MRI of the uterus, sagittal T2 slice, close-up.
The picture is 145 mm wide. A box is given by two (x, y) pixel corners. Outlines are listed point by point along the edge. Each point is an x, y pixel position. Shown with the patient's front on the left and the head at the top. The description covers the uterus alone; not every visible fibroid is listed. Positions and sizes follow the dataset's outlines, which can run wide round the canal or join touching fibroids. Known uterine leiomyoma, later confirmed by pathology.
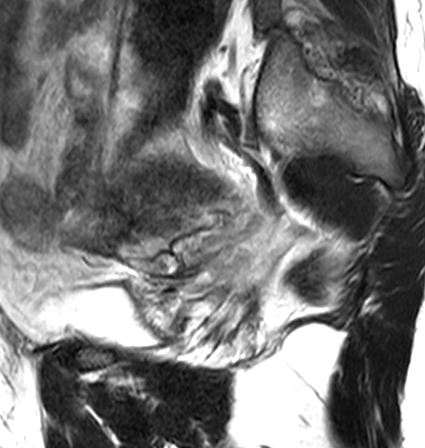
The plane lies through the lateral part of the uterus.
The uterus lies at box (99, 158)-(225, 236).